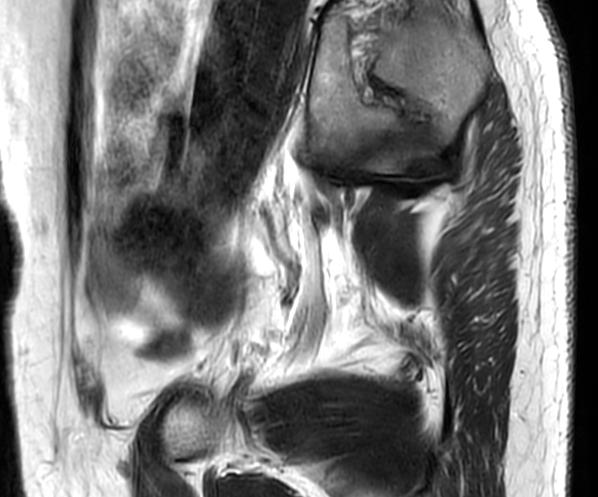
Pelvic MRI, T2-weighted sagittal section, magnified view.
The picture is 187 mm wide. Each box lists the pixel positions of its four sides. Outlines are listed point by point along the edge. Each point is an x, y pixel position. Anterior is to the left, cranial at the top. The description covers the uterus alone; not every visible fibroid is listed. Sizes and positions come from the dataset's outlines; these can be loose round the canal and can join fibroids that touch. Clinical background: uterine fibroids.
The plane lies through a fibroid, away from the endometrium. A 48 x 28 mm fibroid is seen. It has heterogeneous T2 signal.
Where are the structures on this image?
The fibroid occupies outline (138, 199) (172, 202) (194, 211) (230, 248) (236, 260) (237, 288) (222, 326) (212, 329) (185, 321) (122, 247) (122, 218).